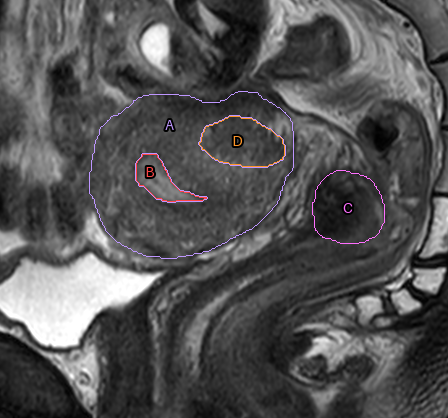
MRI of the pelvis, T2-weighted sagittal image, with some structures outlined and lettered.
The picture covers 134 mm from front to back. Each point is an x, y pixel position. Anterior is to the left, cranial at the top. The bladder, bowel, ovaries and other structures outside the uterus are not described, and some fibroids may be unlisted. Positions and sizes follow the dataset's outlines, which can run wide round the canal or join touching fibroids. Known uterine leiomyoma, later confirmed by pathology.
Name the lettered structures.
A: myometrium
B: endometrium
C: myometrium
D: fibroid
Level: through the body of the uterus and its endometrium. There is a 26 x 15 mm intramural fibroid low in the posterior body, near the isthmus at (238, 141). It lies 12 mm from the endometrium. It is T2 isointense to the myometrium.